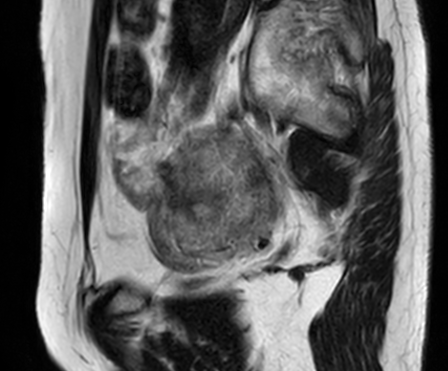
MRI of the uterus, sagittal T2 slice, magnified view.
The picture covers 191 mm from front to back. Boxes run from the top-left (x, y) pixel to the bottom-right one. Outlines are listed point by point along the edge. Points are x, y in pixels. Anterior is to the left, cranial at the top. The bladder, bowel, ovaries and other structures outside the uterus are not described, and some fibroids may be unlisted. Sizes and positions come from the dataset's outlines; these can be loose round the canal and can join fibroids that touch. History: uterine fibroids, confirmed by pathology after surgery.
The slice passes through the myometrium, at the margin of the endometrial canal. Two leiomyomas are recorded on this image. Leiomyoma 1: 9 x 8 mm, in the anterior fundus, T2 hypointense to the myometrium. Leiomyoma 2: 6 x 4 mm, in the posterior body just above the isthmus. This slice cuts leiomyoma 1 off-center.
On this image:
- Uterus with any fibroids: box (148, 126) to (285, 272)
- Endometrium: box (193, 204) to (209, 215)
- Leiomyoma 1: box (158, 159) to (175, 179)
- Leiomyoma 2: box (249, 175) to (262, 185)